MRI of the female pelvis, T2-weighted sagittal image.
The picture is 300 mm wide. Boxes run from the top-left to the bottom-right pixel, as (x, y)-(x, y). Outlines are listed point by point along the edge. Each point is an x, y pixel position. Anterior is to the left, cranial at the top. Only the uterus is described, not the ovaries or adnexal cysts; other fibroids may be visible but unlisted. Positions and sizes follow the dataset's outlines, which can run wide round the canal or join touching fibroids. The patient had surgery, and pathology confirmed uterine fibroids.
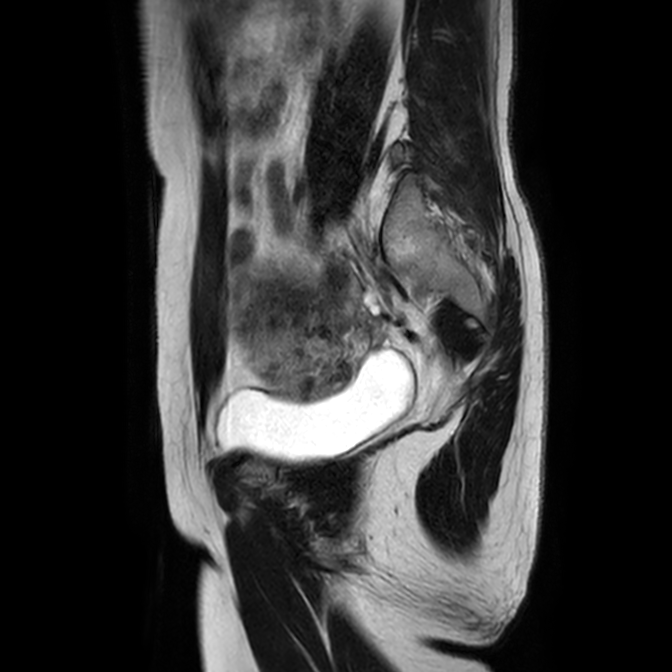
The slice passes through the lateral part of the uterus. A leiomyoma measures 3.2 x 2.7 cm. It is larger on neighboring slices. It is hypointense to the myometrium on T2.
Structures:
- Uterus: box (228, 249)-(385, 397)
- Leiomyoma: box (243, 276)-(311, 325)